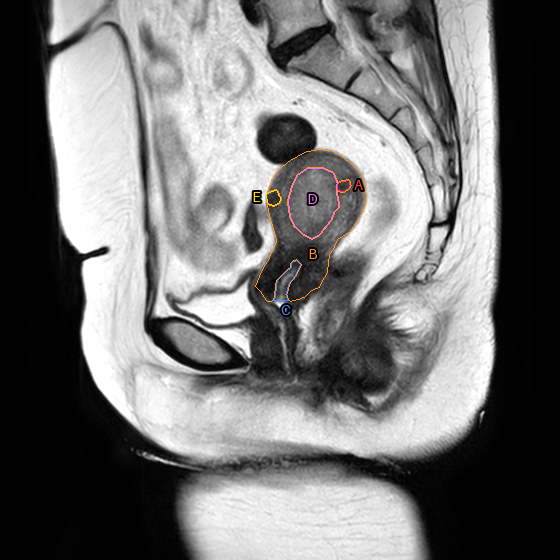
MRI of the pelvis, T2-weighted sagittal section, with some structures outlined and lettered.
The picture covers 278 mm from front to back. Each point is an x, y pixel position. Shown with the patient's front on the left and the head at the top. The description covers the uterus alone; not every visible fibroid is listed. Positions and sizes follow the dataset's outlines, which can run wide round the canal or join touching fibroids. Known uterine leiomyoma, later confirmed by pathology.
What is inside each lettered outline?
A: myoma 2
B: myometrium and cervical stroma
C: endocervical canal
D: endometrial canal
E: myoma 1
The slice passes through the endometrial and endocervical canals. This slice shows at least two myomas. Myoma 1 at (273, 198): 8 x 8 mm, intramural/subserosal, in the anterior body. Myoma 2 at (342, 186): 8 x 6 mm, high in the posterior body, near the fundus. Myoma 1 bulges the serosal contour.